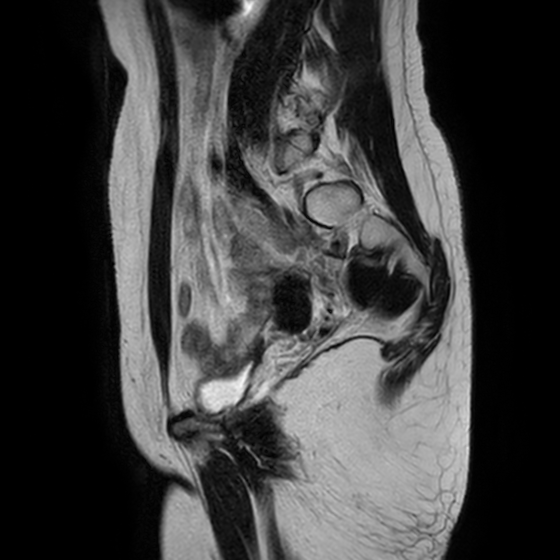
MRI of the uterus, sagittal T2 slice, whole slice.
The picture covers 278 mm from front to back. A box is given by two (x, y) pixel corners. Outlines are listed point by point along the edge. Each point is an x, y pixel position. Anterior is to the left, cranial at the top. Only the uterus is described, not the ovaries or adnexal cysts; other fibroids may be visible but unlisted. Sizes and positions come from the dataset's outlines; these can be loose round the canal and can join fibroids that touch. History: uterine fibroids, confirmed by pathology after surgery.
The slice passes through a fibroid, away from the endometrium. A 30 x 21 mm fibroid is seen at (292, 300). On T2 it is hypointense relative to the myometrium.